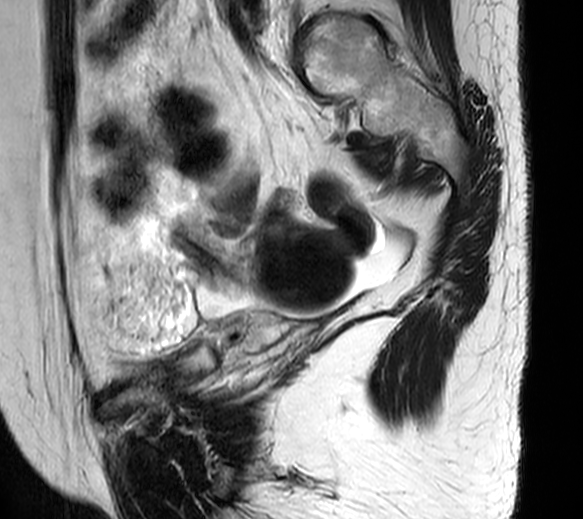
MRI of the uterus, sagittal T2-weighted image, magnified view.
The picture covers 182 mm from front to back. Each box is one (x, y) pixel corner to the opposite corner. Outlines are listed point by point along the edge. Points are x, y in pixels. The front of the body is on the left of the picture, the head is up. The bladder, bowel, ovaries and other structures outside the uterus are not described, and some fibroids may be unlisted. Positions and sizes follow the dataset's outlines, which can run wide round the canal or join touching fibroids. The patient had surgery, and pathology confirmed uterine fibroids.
The slice passes through fibroid tissue at the edge of the uterus. There is a 3.2 x 3.0 cm leiomyoma. It is hypointense to the myometrium on T2.
[{"name": "leiomyoma", "at": "box (256, 224) to (350, 311)"}]